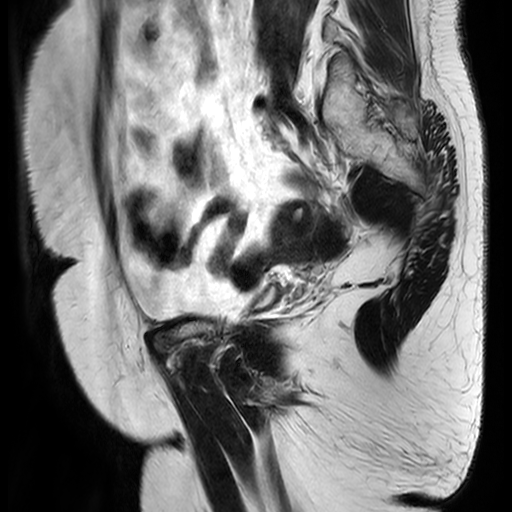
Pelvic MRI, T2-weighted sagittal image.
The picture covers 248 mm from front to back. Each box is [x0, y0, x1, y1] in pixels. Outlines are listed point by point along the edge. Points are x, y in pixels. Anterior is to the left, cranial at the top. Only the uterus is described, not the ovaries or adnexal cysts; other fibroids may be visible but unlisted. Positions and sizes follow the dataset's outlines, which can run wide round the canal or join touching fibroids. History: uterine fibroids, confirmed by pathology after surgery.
Level: through the edge of the endometrial canal. Two fibroids are recorded on this image. Fibroid 1 at (330, 238): 21 x 16 mm, intramural/subserosal, low in the posterior body, near the isthmus, T2 hypointense to the myometrium. Fibroid 2 at (301, 251): 14 x 14 mm, intramural, reaching the serosa. Fibroid 1 lies mostly within the myometrium and has a subserosal part.